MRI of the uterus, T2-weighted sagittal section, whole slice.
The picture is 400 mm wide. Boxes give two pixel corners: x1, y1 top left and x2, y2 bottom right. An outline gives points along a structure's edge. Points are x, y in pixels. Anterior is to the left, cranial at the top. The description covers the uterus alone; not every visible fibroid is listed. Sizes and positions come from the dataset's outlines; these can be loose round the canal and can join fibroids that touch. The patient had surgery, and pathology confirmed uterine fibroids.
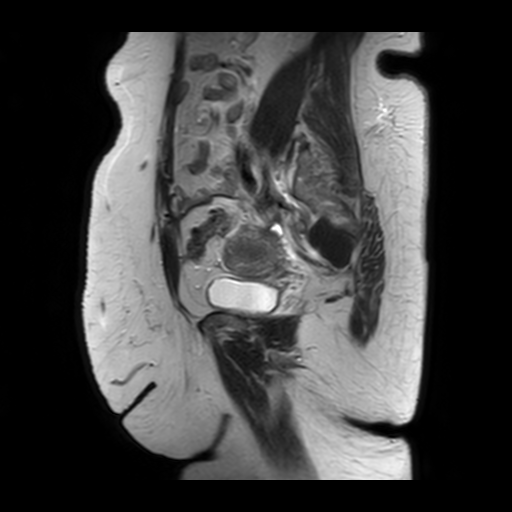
Level: through the lateral part of the uterus, away from the endometrium.
The uterus with any fibroids occupies outline 242,225 257,225 276,232 284,260 259,275 233,273 226,269 223,264 224,241.